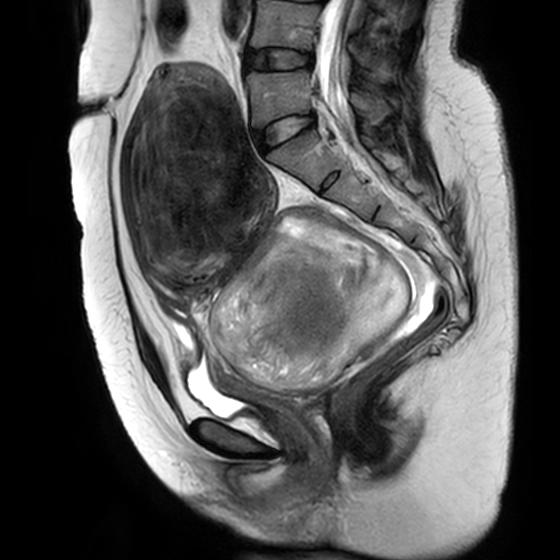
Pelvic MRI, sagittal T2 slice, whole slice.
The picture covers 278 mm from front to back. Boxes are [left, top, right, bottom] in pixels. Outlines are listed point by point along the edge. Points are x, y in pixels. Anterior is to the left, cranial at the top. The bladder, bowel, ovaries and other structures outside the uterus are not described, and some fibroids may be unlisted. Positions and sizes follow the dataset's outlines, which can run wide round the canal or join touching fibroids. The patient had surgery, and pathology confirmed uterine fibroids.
Findings: This image runs through the lateral part of the uterus. A 98 x 69 mm fibroid is seen.
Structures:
- Whole uterus: outline 163,63 202,63 223,76 236,97 252,154 271,176 278,195 273,217 246,257 187,308 167,306 136,262 120,191 120,150 127,124 151,70
- Fibroid: outline 190,83 205,86 226,103 236,136 265,180 268,195 264,214 250,238 200,280 172,277 148,261 146,235 133,195 132,161 138,132 167,92
Impression: Uterine fibroid, 98 x 69 mm in this plane.